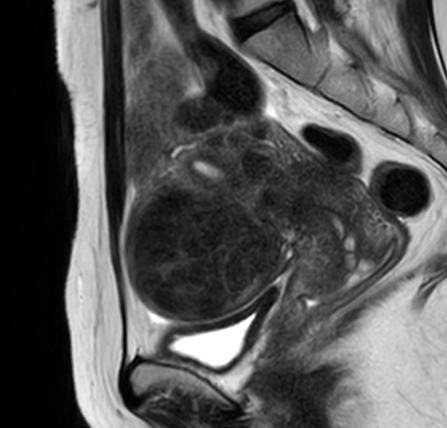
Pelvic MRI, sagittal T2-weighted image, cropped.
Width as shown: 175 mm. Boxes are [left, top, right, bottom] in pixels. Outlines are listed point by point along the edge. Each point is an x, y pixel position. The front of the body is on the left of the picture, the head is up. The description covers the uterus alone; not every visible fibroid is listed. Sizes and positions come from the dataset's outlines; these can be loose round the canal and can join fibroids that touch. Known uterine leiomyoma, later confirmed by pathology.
Level: through the edge of the endometrial canal. Three fibroids are recorded on this image. Fibroid 1: 55 x 50 mm, intramural/subserosal, in the anterior body. Fibroid 2: 20 x 15 mm, in the posterior fundus. Fibroid 3: 14 x 12 mm, intramural. All are hypointense to the myometrium on T2. Fibroid 1 lies mostly within the myometrium and has a subserosal part.
The whole uterus is seen at box [125, 96, 391, 320].
Endometrium: box [194, 162, 218, 178].
Fibroid 1 is seen at box [132, 189, 269, 316].
Fibroid 2 occupies box [172, 96, 221, 131].
Fibroid 3: box [243, 148, 273, 184].